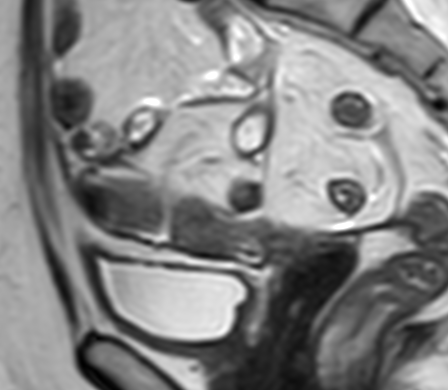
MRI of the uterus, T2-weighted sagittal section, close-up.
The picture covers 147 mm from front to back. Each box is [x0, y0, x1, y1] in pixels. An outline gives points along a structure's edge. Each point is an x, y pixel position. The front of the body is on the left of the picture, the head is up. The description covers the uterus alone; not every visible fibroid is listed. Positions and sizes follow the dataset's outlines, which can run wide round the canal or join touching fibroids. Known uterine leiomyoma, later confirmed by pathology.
The slice passes through the lateral part of the uterus, away from the endometrium.
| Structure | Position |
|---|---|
| uterus (part 1) | box [172, 204, 268, 263] |
| uterus (part 2) | box [282, 250, 348, 300] |